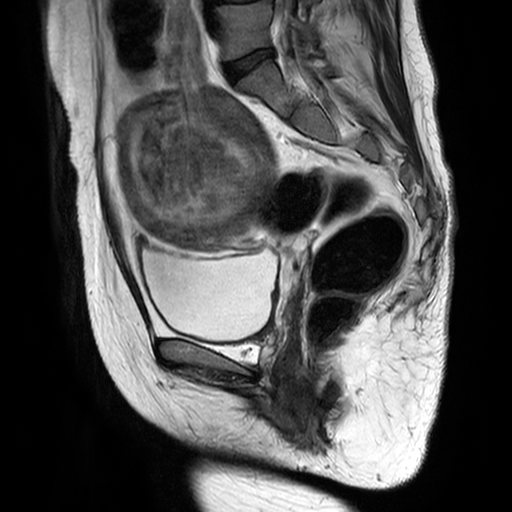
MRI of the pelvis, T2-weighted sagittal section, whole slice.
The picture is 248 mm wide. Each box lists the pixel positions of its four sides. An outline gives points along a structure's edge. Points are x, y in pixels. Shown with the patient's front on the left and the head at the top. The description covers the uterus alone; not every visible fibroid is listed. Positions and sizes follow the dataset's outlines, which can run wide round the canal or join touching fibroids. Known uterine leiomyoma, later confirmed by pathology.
Level: through the lateral part of the uterus. A 70 x 61 mm fibroid is seen.